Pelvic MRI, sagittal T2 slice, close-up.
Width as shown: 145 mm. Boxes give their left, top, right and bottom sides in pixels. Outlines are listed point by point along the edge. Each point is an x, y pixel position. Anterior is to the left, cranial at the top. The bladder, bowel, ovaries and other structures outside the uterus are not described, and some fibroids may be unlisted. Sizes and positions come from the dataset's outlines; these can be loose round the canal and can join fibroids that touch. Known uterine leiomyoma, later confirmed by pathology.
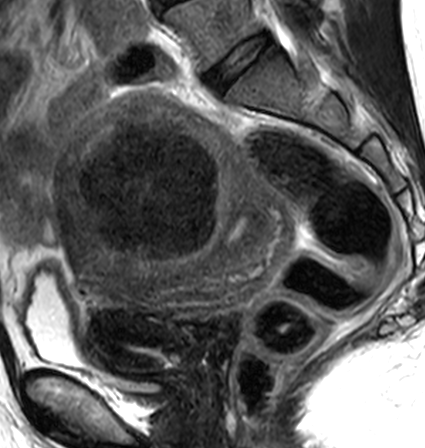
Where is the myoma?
Box left=79, top=131, right=216, bottom=263.
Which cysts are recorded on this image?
There are nabothian cysts, up to 4 mm.
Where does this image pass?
This image runs through the endocervical canal and the edge of the endometrial canal.
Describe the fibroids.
A 50 x 48 mm intramural myoma is seen in the anterior uterine body. On T2 it is hypointense relative to the myometrium.